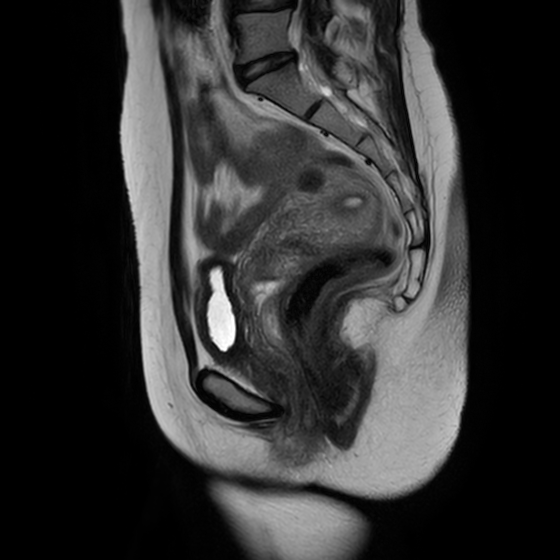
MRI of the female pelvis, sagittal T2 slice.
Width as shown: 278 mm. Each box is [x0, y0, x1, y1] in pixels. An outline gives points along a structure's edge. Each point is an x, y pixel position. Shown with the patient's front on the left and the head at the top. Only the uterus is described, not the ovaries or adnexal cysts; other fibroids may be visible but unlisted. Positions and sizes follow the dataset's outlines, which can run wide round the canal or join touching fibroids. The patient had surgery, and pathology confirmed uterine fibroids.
This image runs through the myometrium, at the margin of the endometrial canal. A 16 x 15 mm intramural/subserosal leiomyoma is seen in the anterior body at (308, 177). It is T2 hypointense to the myometrium.